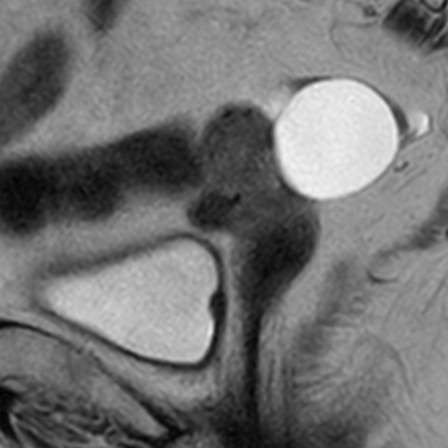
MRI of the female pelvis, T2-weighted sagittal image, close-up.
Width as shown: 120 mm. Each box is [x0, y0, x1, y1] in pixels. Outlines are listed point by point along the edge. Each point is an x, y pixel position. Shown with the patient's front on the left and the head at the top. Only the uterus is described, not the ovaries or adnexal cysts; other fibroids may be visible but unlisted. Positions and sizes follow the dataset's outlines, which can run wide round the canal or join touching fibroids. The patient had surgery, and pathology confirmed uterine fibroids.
Findings: This image runs through the myometrium, with the endometrium out of plane. There is a 13 x 10 mm myoma at (210, 212). It is hypointense to the myometrium on T2.
Impression: Uterine myoma, 13 x 10 mm in this plane.